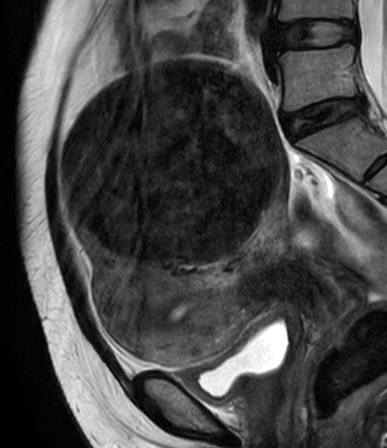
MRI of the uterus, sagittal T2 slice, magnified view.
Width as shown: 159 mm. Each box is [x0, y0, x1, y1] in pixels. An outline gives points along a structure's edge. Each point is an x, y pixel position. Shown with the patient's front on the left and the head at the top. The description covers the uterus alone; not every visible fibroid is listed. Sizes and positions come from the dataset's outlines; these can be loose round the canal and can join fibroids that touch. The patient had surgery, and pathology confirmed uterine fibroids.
Level: through the endometrial and endocervical canals. There is a 92 x 86 mm intramural/subserosal leiomyoma. It is T2 hypointense to the myometrium.
On this image:
- Whole uterus: outline 175,58 211,59 242,74 273,113 287,152 293,241 330,267 348,294 312,340 306,316 277,305 256,314 235,341 215,354 155,363 117,345 103,326 94,302 92,260 77,235 61,181 63,142 100,89 143,65
- Endometrial canal: box [169, 303, 193, 321]
- Endocervical canal: outline 317,290 332,313 332,319 328,321 326,321 322,316 317,302
- Leiomyoma: outline 175,58 211,59 242,74 264,97 279,137 279,178 262,223 236,250 211,263 151,262 104,248 77,215 61,181 64,138 92,97 122,74